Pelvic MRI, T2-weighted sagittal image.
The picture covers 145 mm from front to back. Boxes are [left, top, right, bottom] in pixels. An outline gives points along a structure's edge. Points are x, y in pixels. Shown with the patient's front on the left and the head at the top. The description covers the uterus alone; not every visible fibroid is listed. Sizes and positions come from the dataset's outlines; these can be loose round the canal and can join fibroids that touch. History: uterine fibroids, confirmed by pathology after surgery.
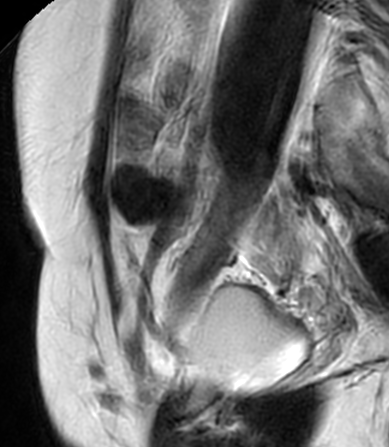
The slice passes through a fibroid, away from the endometrium. A 26 x 22 mm fibroid is seen. It is T2 hypointense to the myometrium.
[{"name": "fibroid", "at": "box [111, 163, 177, 227]"}]